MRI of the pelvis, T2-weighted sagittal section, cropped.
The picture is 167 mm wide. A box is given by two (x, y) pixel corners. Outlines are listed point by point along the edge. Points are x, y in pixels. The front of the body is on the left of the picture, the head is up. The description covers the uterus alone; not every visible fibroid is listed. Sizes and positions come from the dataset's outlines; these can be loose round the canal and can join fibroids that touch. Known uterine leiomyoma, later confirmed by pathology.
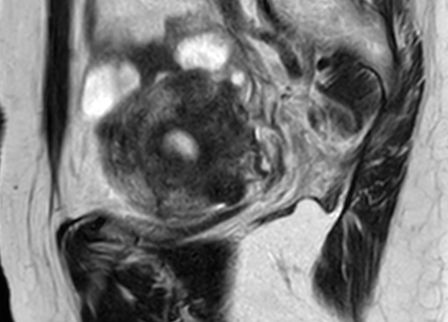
The plane lies through the endometrial canal. Six fibroids are recorded on this image. Fibroid 1: 15 x 12 mm, intramural, in the anterior uterine body, T2 hypointense to the myometrium. Fibroid 2: 9 x 7 mm, intramural/subserosal, in the posterior fundus. Fibroid 3: 8 x 7 mm, intramural, in the posterior fundus. Fibroid 4: 6 x 6 mm, intramural/subserosal, at the anterior fundus. Fibroid 5: 6 x 5 mm, intramural, in the posterior body just above the isthmus. Fibroid 6: 5 x 4 mm, intramural, in the posterior uterine body.
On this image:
- Uterus: outline (180, 66) (203, 70) (223, 84) (251, 126) (251, 190) (235, 210) (209, 221) (163, 220) (130, 202) (105, 168) (95, 132) (132, 94)
- Endometrial canal: outline (172, 130) (183, 131) (195, 139) (197, 144) (196, 160) (186, 159) (178, 151) (171, 151) (168, 154) (163, 151) (163, 138)
- Fibroid 1: outline (228, 171) (232, 171) (237, 177) (242, 177) (244, 191) (242, 196) (231, 204) (225, 201) (214, 203) (209, 195) (211, 180) (220, 173)
- Fibroid 2: box (95, 123)-(118, 138)
- Fibroid 3: box (118, 131)-(137, 148)
- Fibroid 4: box (155, 205)-(171, 220)
- Fibroid 5: box (228, 120)-(243, 135)
- Fibroid 6: box (174, 102)-(185, 114)